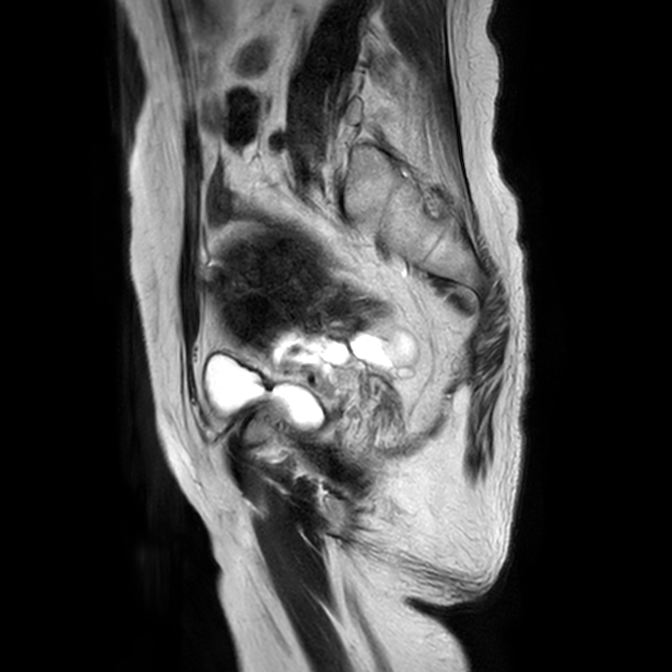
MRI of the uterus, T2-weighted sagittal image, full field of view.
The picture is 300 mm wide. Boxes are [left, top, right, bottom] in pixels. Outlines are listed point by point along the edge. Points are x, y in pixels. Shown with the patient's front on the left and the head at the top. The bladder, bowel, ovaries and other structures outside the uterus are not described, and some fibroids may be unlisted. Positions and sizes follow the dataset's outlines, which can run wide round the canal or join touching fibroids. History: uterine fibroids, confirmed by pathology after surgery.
Level: through the lateral part of the uterus, away from the endometrium. There is a 53 x 48 mm fibroid. It is larger on neighboring slices. It is T2 hypointense to the myometrium.